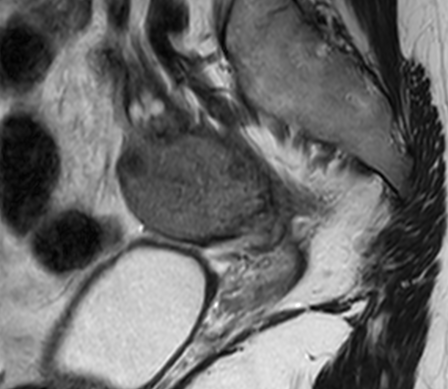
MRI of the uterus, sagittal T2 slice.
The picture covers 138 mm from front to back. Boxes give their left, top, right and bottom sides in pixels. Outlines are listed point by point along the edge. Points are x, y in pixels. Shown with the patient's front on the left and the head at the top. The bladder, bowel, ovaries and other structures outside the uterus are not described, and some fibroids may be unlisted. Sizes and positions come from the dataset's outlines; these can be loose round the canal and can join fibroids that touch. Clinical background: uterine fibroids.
The slice passes through the lateral part of the uterus, away from the endometrium. An 8 x 7 mm intramural/subserosal fibroid is seen at (132, 162). It bulges the serosal contour.